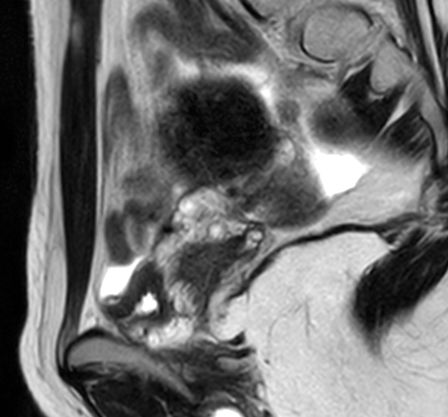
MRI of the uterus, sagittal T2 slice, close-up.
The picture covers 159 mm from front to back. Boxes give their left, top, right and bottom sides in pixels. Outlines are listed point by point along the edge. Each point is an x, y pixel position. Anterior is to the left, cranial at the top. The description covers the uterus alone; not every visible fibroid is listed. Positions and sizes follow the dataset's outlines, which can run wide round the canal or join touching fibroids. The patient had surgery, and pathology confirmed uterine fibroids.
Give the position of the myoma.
Box left=162, top=81, right=275, bottom=185.
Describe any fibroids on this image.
There is a 41 x 39 mm subserosal myoma. It is mostly exophytic. On T2 it is hypointense relative to the myometrium.
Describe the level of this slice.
The slice passes through the lateral part of the uterus, away from the endometrium.